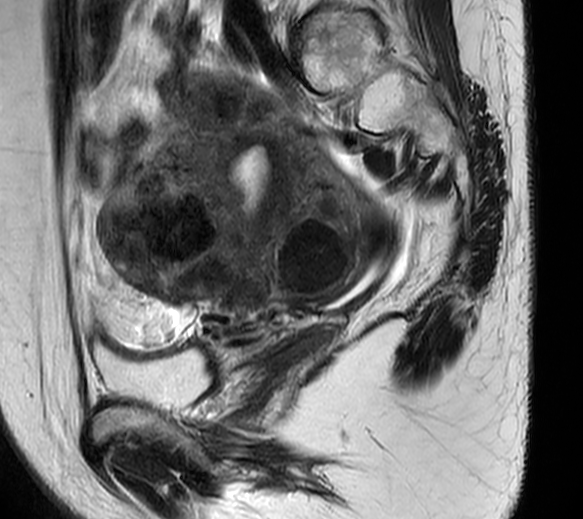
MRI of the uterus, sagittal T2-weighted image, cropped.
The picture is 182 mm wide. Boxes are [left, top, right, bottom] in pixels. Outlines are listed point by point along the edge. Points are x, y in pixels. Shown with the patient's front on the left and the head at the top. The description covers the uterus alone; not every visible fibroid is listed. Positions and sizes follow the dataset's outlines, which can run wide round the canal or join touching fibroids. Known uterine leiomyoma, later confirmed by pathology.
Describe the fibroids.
Six myomas are recorded on this image. Myoma 1 at (177, 228): 37 x 22 mm, intramural, in the anterior uterine body, T2 hypointense to the myometrium. Myoma 2 at (314, 255): 24 x 21 mm, intramural, in the posterior uterine body, T2 hypointense to the myometrium. Myoma 3 at (213, 107): 19 x 15 mm, intramural, in the anterior fundus, T2 hypointense to the myometrium. Myoma 4 at (151, 185): 11 x 8 mm, intramural, in the anterior body, T2 hypointense to the myometrium. Myoma 5 at (254, 112): 10 x 6 mm, intramural, in the fundus. Myoma 6 at (324, 206): 8 x 7 mm, intramural, in the posterior uterine body. The distance from myoma 1 to the endometrium is 10 mm.
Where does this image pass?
The plane lies through the body of the uterus and its endometrium.
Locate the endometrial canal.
Box [227, 143, 272, 220].